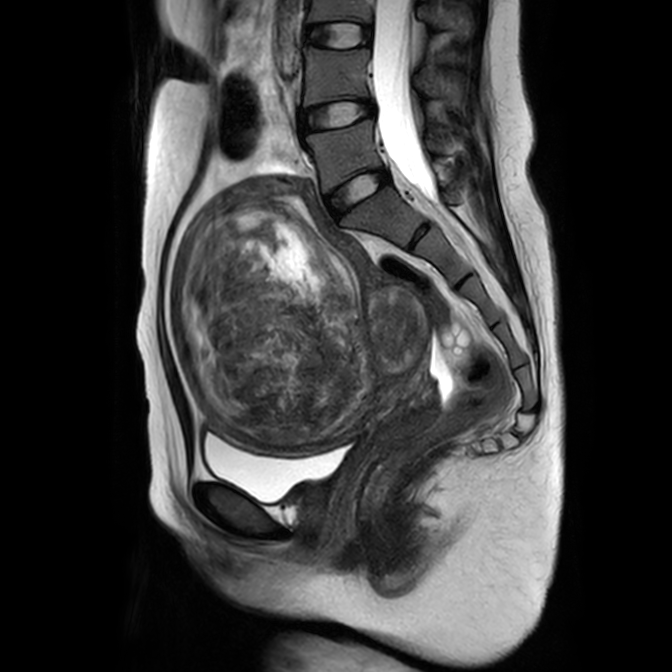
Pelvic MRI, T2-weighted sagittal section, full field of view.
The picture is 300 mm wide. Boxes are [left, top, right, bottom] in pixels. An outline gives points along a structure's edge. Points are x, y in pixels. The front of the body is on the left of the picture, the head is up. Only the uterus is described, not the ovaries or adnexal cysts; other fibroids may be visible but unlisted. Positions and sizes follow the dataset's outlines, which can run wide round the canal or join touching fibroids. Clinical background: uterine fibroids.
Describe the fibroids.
This slice shows at least two fibroids. Fibroid 1 at (272, 314): 11.0 x 8.3 cm, transmural (submucosal/subserosal), in the anterior uterine body, heterogeneous T2 signal. Fibroid 2 at (399, 332): 3.9 x 2.9 cm, low in the posterior body, near the isthmus. Fibroid 1 takes up nearly the full thickness of the myometrium, from endometrium to serosa.
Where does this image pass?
The plane lies through the body of the uterus and its endometrium.
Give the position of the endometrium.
Outline 292,195 298,195 300,201 317,230 324,239 331,246 334,247 353,268 358,283 360,311 357,299 356,285 348,265 320,238 302,215 290,203 283,200 271,199 272,197.